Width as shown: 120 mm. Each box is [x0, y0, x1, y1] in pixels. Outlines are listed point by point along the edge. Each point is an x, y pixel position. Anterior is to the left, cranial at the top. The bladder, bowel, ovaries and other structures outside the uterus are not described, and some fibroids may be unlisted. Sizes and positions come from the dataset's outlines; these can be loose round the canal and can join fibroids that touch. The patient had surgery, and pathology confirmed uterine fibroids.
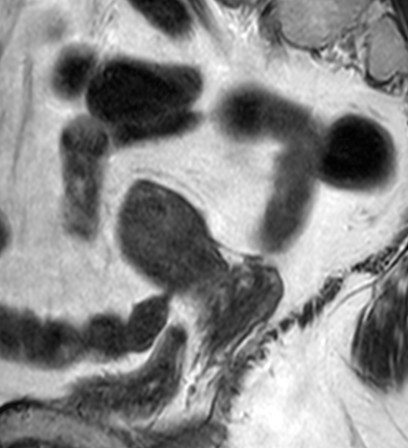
Pelvic MRI, sagittal T2 slice, close-up.
This image runs through the lateral part of the uterus.
[{"name": "whole uterus", "at": "box [122, 181, 225, 295]"}]